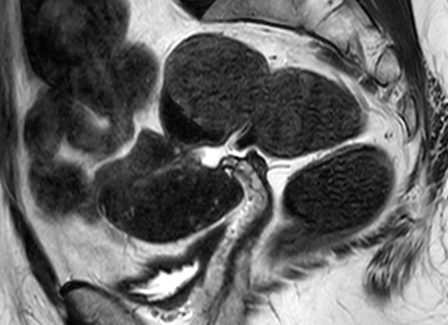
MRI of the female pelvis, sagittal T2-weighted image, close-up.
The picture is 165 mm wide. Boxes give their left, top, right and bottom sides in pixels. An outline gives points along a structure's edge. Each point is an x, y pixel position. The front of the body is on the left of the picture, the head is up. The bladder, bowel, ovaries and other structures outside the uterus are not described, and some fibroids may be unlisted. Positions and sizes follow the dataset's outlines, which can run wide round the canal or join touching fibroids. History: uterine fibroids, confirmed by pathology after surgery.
Findings: This image runs through the lateral part of the uterus. There is an 11 x 8 mm fibroid. It is larger on neighboring slices.
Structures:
- Whole uterus: outline (154, 140) (169, 143) (182, 163) (203, 169) (228, 169) (240, 184) (243, 198) (199, 231) (172, 244) (150, 244) (117, 230) (99, 210) (96, 192) (112, 179) (142, 177) (148, 171)
- Fibroid: box left=149, top=146, right=176, bottom=168
Impression: Uterine fibroid, 11 x 8 mm in this plane.